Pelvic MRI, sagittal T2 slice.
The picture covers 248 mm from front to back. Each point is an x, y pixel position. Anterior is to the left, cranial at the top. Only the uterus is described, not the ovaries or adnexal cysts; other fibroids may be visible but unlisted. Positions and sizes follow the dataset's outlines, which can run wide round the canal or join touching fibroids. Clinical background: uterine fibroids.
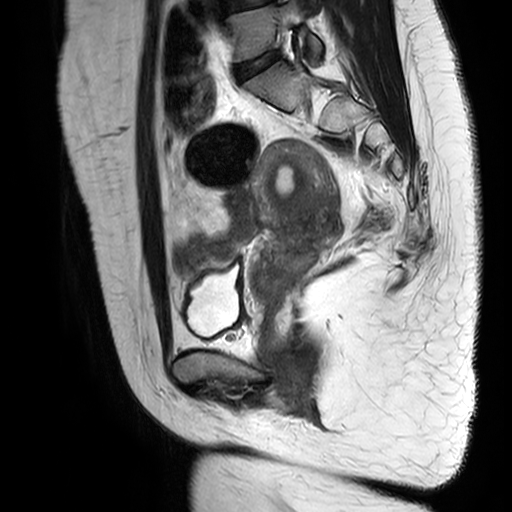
This image runs through the endometrial canal. A myoma in the posterior body just above the isthmus at (319, 215) measures 25 x 21 mm.